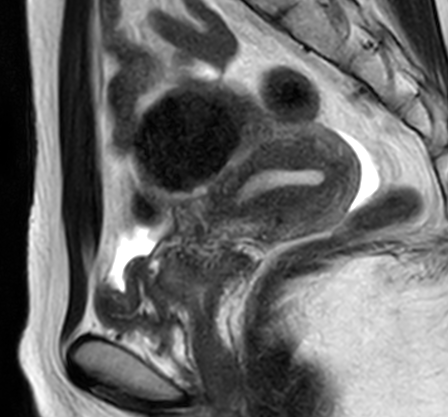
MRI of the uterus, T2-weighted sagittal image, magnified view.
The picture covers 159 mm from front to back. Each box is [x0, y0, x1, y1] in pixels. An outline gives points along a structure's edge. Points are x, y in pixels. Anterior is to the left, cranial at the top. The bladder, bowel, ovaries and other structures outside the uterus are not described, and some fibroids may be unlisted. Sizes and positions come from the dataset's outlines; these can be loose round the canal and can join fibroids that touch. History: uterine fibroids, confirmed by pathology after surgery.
The slice passes through the endometrial canal. A 38 x 36 mm myoma is seen in the anterior body just above the isthmus. This slice cuts it off-center. It is hypointense to the myometrium on T2. The endometrium is about 5 mm thick on this image.